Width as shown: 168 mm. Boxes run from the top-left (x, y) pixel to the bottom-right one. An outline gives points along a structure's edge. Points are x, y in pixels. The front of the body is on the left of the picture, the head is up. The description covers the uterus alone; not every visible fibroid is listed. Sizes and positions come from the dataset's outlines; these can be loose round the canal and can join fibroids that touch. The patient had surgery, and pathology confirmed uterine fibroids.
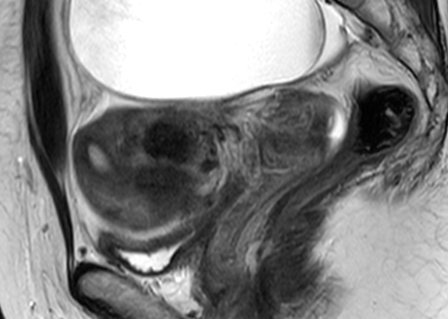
MRI of the pelvis, T2-weighted sagittal section, close-up.
Level: through the endometrial canal. Three leiomyomas are recorded on this image. Leiomyoma 1: 22 x 19 mm, in the posterior uterine body, T2 hypointense to the myometrium. Leiomyoma 2: 16 x 10 mm, T2 hypointense to the myometrium. Leiomyoma 3: 7 x 5 mm, in the anterior body.
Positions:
- Uterus (part 1): box (75, 107) to (222, 230)
- Uterus (part 2): box (250, 95) to (332, 163)
- Endometrial canal: box (89, 143) to (111, 171)
- Leiomyoma 1: box (143, 119) to (198, 163)
- Leiomyoma 2: box (135, 173) to (174, 196)
- Leiomyoma 3: box (103, 208) to (120, 220)